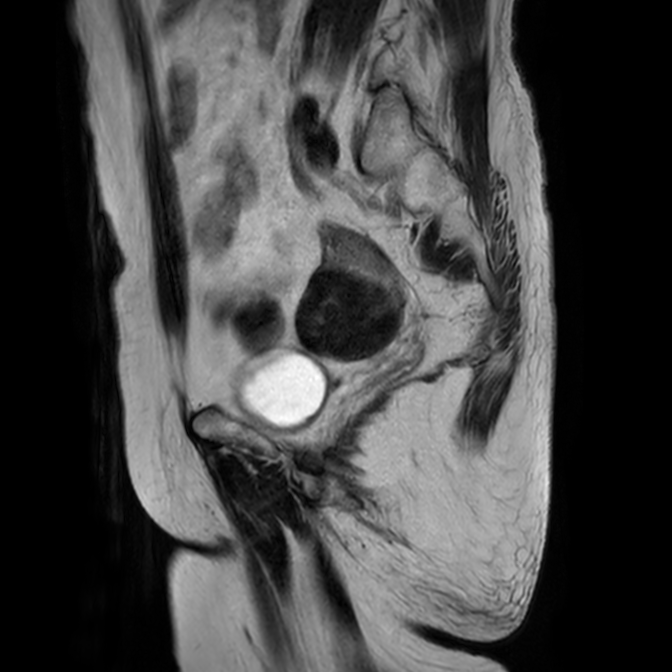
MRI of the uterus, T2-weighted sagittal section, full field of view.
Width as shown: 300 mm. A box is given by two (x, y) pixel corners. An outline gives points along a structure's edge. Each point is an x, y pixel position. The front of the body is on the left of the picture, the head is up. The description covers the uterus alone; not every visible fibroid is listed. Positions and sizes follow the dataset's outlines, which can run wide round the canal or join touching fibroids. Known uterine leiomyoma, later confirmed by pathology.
Level: through the edge of the endometrial canal. A fibroid in the anterior body and isthmus measures 51 x 45 mm. On T2 it is hypointense relative to the myometrium.